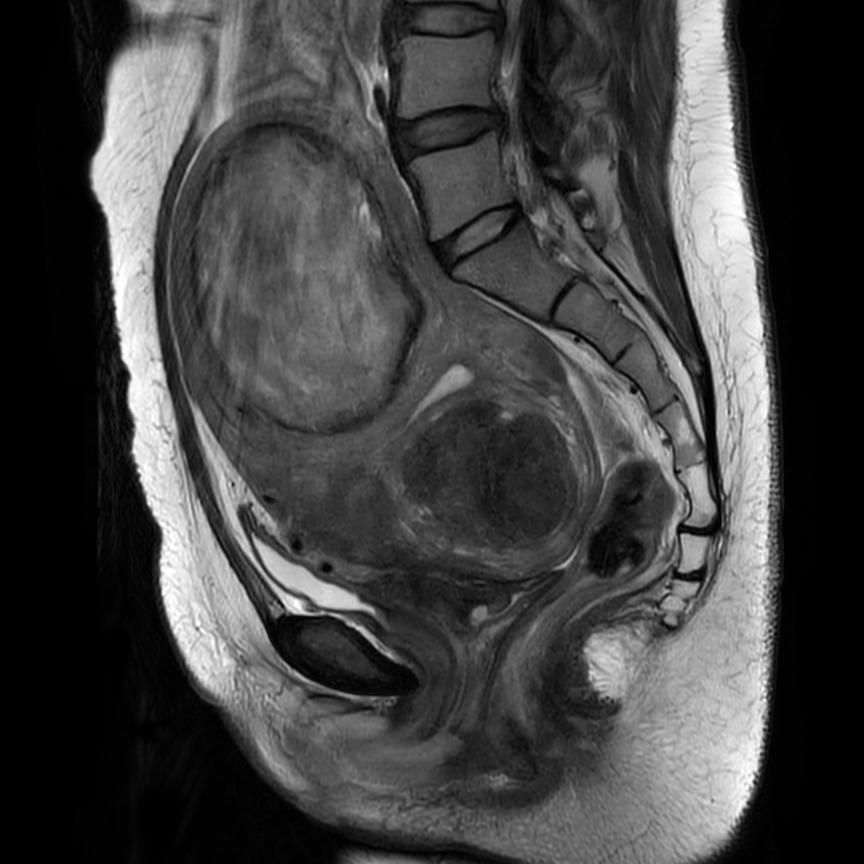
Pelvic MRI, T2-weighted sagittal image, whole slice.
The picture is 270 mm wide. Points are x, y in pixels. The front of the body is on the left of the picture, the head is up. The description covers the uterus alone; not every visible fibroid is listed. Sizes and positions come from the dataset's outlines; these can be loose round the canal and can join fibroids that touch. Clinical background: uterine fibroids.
The plane lies through the endometrial canal. This slice shows at least two leiomyomas. Leiomyoma 1 at (295, 283): 99 x 68 mm, intramural. Leiomyoma 2 at (485, 479): 56 x 47 mm, in the posterior uterine body, T2 hypointense to the myometrium. The endometrium is about 6 mm thick on this image. A 6 mm nabothian cyst is seen.